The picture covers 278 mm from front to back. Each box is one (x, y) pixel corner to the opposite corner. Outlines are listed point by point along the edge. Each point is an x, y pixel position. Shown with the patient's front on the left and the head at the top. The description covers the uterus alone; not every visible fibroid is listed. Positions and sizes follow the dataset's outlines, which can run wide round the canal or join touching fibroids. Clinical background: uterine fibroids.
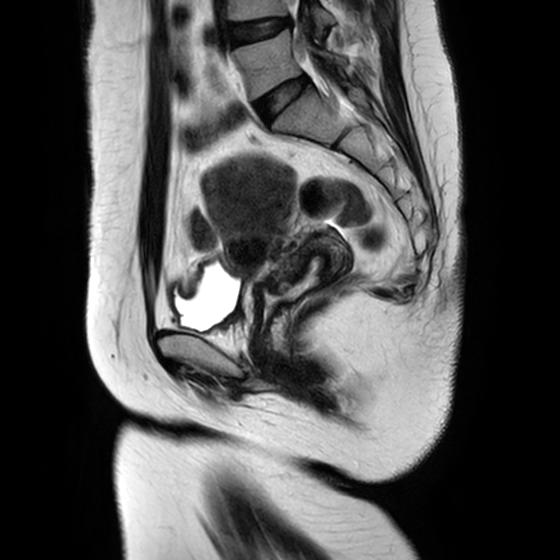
MRI of the uterus, sagittal T2-weighted image, whole slice.
This image runs through the cervix and its canal but beside the endometrium. An intramural/subserosal leiomyoma measures 2.0 x 1.6 cm. It bulges the serosal contour. It is hypointense to the myometrium on T2.
[{"name": "uterus with any fibroids (part 1)", "at": "box (200, 151) to (297, 274)"}, {"name": "uterus with any fibroids (part 2)", "at": "box (270, 229) to (354, 295)"}, {"name": "endocervical canal", "at": "box (298, 256) to (322, 286)"}, {"name": "leiomyoma", "at": "box (227, 238) to (267, 269)"}]